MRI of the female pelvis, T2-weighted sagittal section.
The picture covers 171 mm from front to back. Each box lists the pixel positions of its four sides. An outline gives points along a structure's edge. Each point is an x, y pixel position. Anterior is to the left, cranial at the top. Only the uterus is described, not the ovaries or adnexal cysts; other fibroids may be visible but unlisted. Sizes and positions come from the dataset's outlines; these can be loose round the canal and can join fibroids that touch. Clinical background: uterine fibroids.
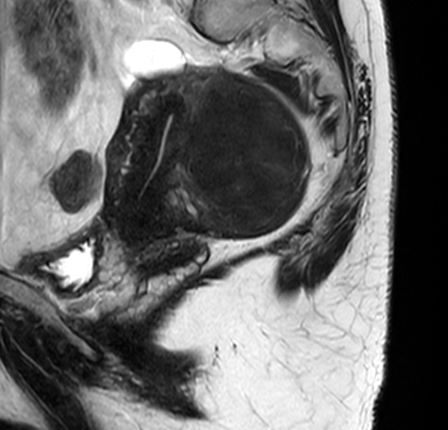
This image runs through the endometrial canal. A 66 x 53 mm fibroid is seen in the posterior uterine body. It is T2 isointense to the myometrium.
The uterus with any fibroids occupies box left=101, top=68, right=309, bottom=257.
The endometrium lies at outline (170, 112) (173, 112) (173, 123) (170, 124) (165, 137) (164, 152) (161, 155) (160, 161) (157, 164) (156, 169) (154, 171) (150, 180) (141, 192) (141, 187) (150, 176) (150, 174) (157, 161) (157, 157) (163, 142) (163, 131) (165, 126) (166, 114).
The fibroid is seen at box left=174, top=72, right=309, bottom=239.